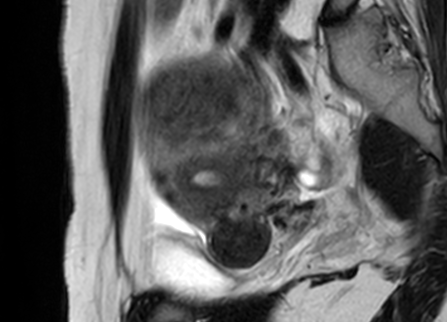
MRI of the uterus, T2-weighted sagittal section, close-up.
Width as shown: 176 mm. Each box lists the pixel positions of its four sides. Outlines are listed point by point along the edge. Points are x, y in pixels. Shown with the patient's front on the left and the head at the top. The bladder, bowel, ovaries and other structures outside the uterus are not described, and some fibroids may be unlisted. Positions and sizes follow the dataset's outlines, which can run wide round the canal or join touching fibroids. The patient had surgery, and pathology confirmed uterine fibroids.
Findings: The slice passes through the endometrial canal. At least two fibroids are seen. Fibroid 1 at (192, 100): 4.1 x 4.0 cm, at the posterior fundus. Fibroid 2 at (240, 243): 2.7 x 2.2 cm, subserosal, off the anterior body, T2 hypointense to the myometrium.
Impression: Multiple uterine fibroids, the largest 4.1 x 4.0 cm in this plane.